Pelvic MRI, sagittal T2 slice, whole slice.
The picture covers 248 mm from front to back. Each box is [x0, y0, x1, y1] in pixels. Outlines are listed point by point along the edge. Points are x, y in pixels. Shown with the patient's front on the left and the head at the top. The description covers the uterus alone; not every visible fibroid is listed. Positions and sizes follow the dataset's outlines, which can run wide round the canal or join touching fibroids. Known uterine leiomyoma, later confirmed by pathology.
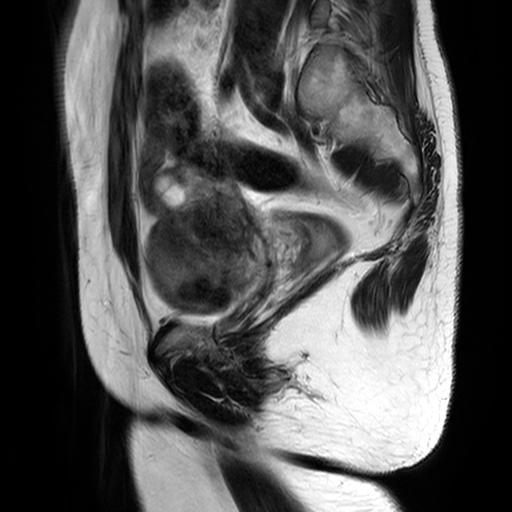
Level: through the lateral part of the uterus, away from the endometrium. This slice shows at least two fibroids. Fibroid 1: 26 x 20 mm. Fibroid 2: 25 x 14 mm, T2 hypointense to the myometrium.
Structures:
- Uterus with any fibroids (part 1): box [146, 199, 268, 311]
- Uterus with any fibroids (part 2): box [296, 215, 344, 264]
- Fibroid 1: box [191, 202, 242, 242]
- Fibroid 2: box [180, 276, 228, 306]